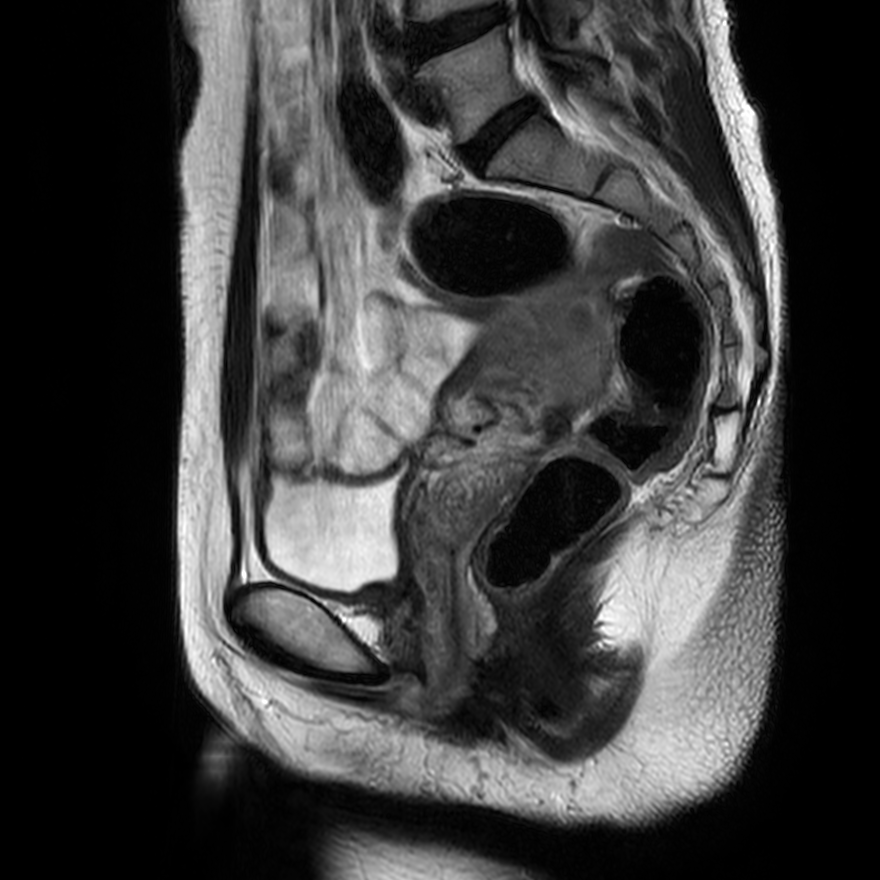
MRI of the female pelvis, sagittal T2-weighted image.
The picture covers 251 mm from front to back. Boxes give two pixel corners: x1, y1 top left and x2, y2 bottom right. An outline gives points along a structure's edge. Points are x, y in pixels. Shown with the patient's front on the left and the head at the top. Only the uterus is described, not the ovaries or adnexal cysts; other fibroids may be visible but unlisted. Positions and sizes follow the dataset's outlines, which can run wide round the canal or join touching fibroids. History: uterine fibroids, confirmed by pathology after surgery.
The plane lies through the lateral part of the uterus, away from the endometrium.
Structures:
- Whole uterus (part 1): box x1=441 y1=281 x2=616 y2=433
- Whole uterus (part 2): box x1=418 y1=461 x2=526 y2=551